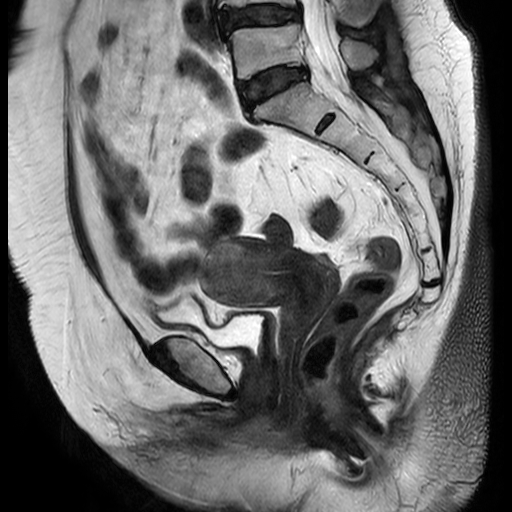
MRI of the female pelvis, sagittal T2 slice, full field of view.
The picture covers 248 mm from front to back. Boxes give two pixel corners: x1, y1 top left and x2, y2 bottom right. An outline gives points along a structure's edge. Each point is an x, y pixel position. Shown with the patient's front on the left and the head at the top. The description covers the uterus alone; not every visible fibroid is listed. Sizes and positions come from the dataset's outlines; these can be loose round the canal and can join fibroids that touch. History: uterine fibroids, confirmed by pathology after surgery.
Level: through the body of the uterus and its endometrium.
The uterus with any fibroids occupies box x1=197 y1=238 x2=338 y2=336.
The endometrium lies at outline 224,268 290,272 271,274 225,269 212,275.